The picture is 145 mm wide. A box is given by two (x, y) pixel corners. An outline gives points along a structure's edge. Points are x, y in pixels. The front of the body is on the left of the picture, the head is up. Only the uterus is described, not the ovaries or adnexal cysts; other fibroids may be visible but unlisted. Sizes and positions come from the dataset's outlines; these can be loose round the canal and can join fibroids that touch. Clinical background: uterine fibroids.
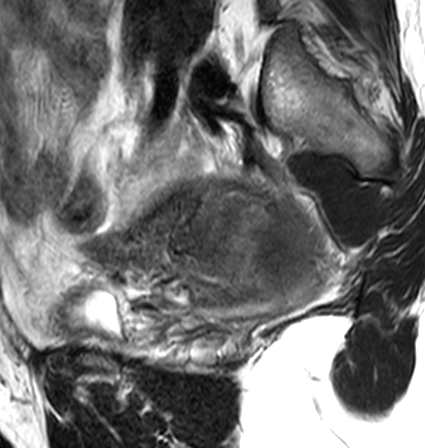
MRI of the uterus, T2-weighted sagittal section, cropped.
The slice passes through the lateral part of the uterus.
The uterus lies at box (111, 177)-(341, 323).